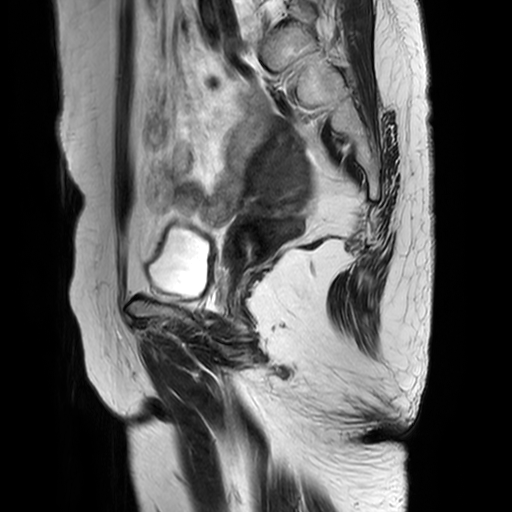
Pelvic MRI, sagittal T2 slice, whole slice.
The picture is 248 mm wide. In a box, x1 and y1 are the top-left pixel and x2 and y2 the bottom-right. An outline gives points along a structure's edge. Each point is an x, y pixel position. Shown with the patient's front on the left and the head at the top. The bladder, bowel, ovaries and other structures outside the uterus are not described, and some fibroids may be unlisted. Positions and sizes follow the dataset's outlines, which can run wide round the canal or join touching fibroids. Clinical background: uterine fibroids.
Level: through the cervix and its canal but beside the endometrium.
[{"name": "whole uterus", "at": "outline 285,124 294,128 301,141 309,167 308,197 293,217 271,224 272,251 252,262 234,264 225,238 241,210 248,157 269,130"}, {"name": "endocervical canal", "at": "box x1=244 y1=234 x2=257 y2=263"}]